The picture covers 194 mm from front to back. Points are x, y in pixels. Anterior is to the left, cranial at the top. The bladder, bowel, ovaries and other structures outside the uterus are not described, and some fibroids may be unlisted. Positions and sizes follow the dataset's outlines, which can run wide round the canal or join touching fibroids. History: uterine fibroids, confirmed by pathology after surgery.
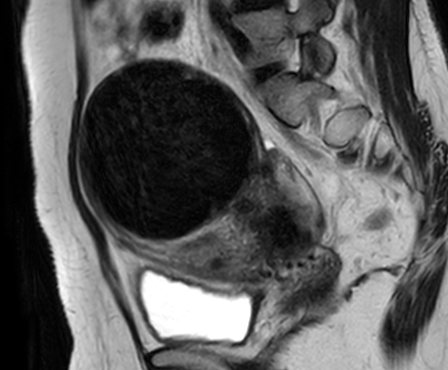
MRI of the female pelvis, T2-weighted sagittal section, magnified view.
Level: through the lateral part of the uterus, away from the endometrium. This slice shows at least four myomas. Myoma 1 at (163, 149): 80 x 78 mm, T2 hypointense to the myometrium. Myoma 2 at (277, 230): 26 x 22 mm, T2 hypointense to the myometrium. Myoma 3 at (244, 203): 10 x 7 mm, T2 hypointense to the myometrium. Myoma 4 at (217, 263): 7 x 6 mm, intramural.